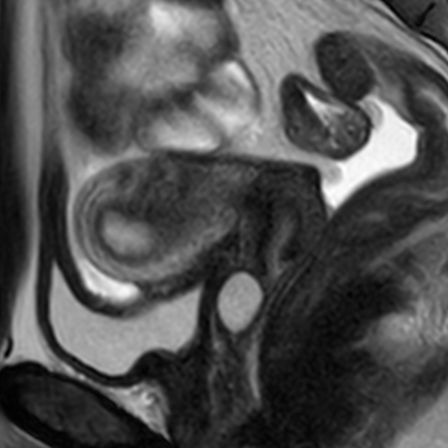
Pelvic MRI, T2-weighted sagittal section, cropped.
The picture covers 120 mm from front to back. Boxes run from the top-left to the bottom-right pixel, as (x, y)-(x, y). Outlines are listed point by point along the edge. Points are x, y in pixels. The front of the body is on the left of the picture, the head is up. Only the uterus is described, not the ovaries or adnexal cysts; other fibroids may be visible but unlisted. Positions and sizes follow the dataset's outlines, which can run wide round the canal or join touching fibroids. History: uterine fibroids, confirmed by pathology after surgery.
The plane lies through the endometrial and endocervical canals. Anteverted uterus. Size of the uterus in this plane: 6.6 x 5.3 cm, leiomyomas included. This slice shows at least three leiomyomas. Leiomyoma 1: 6 x 5 mm, intramural, in the posterior body just below the fundus. Leiomyoma 2: 6 x 4 mm, intramural/subserosal, at the posterior isthmus. Leiomyoma 3: 5 x 4 mm, intramural, in the posterior body. A 1.7 cm nabothian cyst is seen.
The uterus is seen at outline (165, 156) (297, 162) (317, 173) (319, 232) (271, 278) (239, 332) (226, 328) (217, 304) (219, 289) (245, 267) (237, 241) (200, 273) (130, 282) (104, 271) (80, 237) (76, 200) (99, 171).
The endometrial canal is seen at outline (108, 210) (143, 221) (150, 230) (150, 249) (143, 254) (124, 254) (108, 243) (102, 224).
The endocervical canal lies at box (268, 211)-(293, 273).
Leiomyoma 1 occupies box (117, 167)-(132, 184).
Leiomyoma 2 occupies box (302, 167)-(317, 184).
Leiomyoma 3 is seen at box (150, 169)-(166, 180).
The nabothian cyst occupies outline (236, 273) (250, 276) (262, 293) (258, 313) (239, 332) (226, 328) (217, 304) (219, 289).